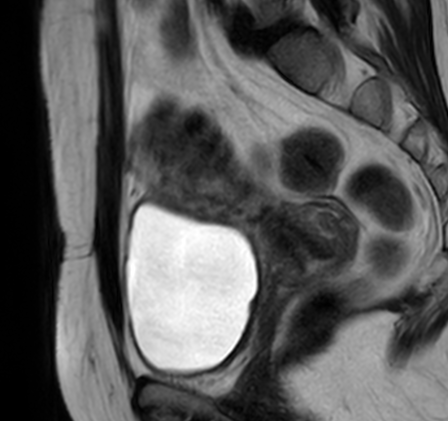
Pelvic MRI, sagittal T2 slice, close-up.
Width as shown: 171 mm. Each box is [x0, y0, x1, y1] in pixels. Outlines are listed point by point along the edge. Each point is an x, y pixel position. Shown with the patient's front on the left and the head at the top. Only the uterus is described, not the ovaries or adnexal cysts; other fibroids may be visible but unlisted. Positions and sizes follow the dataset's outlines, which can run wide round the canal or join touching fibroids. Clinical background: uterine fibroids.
This image runs through the cervix and its canal but beside the endometrium. An 11 x 8 mm intramural/subserosal fibroid is seen. It lies mostly within the myometrium and has a subserosal part. It is larger on neighboring slices. It is T2 isointense to the myometrium.
The uterus occupies outline 187,111 214,120 268,194 333,209 340,240 329,260 298,282 287,282 278,277 251,226 173,205 148,188 130,166 131,133 146,120.
The endocervical canal occupies outline 285,230 294,234 299,239 300,244 312,255 314,260 314,268 312,270 305,268 292,239.
The fibroid occupies box [317, 212, 338, 235].